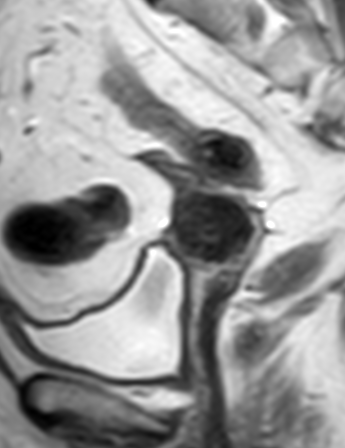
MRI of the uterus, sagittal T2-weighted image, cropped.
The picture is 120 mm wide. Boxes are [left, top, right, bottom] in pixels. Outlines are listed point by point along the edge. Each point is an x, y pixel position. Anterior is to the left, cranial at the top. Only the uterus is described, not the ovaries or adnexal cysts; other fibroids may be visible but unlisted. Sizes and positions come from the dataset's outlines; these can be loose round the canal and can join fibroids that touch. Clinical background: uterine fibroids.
The plane lies through the lateral part of the uterus. A 30 x 23 mm intramural/subserosal fibroid is seen at (214, 228). It lies mostly within the myometrium and has a subserosal part. It is hypointense to the myometrium on T2.